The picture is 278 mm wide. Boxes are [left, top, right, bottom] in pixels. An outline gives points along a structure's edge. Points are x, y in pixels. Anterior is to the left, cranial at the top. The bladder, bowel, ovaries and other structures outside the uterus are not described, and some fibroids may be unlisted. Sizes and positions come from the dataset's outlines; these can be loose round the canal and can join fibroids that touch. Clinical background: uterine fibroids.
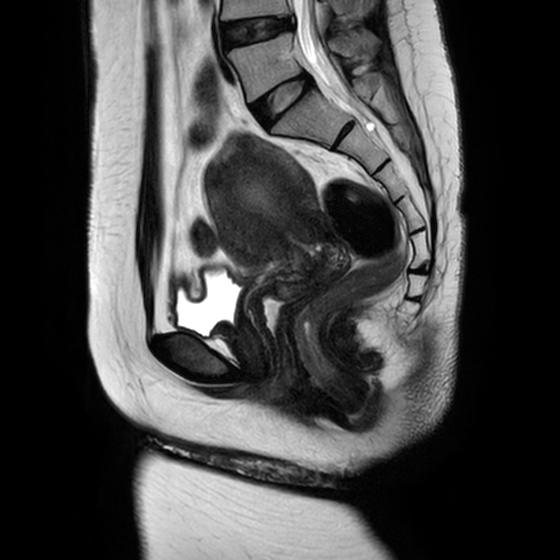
MRI of the female pelvis, sagittal T2-weighted image, full field of view.
The slice passes through the endometrial canal. At least two fibroids are seen. Fibroid 1: 12 x 9 mm, intramural/subserosal, in the anterior fundus, T2 hypointense to the myometrium. Fibroid 2: 9 x 7 mm, intramural, at the fundus. Fibroid 1 lies mostly within the myometrium and has a subserosal part. Endometrial thickness is about 11 mm here. A 4 mm nabothian cyst is seen.
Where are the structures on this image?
The uterus with any fibroids is seen at box [204, 133, 350, 302].
The endometrial and endocervical canal occupies outline 243,171 256,173 275,187 291,232 303,242 314,247 315,256 308,255 291,242 274,221 252,210 238,199 235,186.
Fibroid 1 is seen at box [206, 165, 223, 187].
Fibroid 2 lies at box [238, 139, 253, 152].
The nabothian cyst lies at box [316, 246, 321, 252].